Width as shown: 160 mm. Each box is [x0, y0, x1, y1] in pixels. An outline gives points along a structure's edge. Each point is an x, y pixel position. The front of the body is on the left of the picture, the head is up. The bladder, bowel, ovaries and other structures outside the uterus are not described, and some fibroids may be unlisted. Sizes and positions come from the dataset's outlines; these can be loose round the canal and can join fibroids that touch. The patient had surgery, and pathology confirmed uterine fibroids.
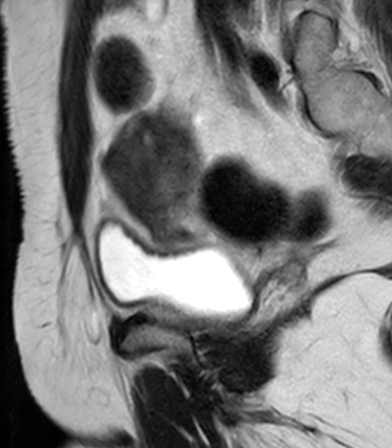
MRI of the uterus, T2-weighted sagittal section, cropped.
The plane lies through the myometrium, at the margin of the endometrial canal.
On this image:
- Uterus: outline 150,109 175,112 199,152 187,213 168,231 149,228 131,214 102,169 103,153 120,127
- Endometrial canal: box [144, 130, 152, 144]